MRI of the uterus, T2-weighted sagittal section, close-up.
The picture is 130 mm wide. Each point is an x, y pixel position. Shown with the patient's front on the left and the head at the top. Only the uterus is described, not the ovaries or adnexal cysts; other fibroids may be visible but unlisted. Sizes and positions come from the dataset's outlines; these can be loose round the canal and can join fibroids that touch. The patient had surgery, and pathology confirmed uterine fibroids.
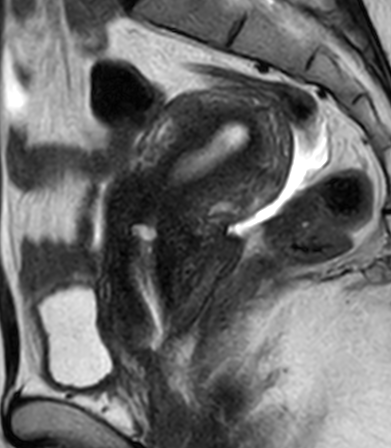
The slice passes along the endocervical canal and up the endometrial canal. In this plane the uterus measures 94 x 53 mm. Endometrial thickness is about 8 mm here.
The myometrium is seen at (196, 214).
The endometrial canal lies at (229, 140).